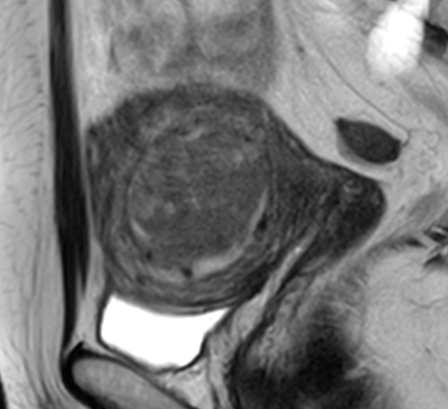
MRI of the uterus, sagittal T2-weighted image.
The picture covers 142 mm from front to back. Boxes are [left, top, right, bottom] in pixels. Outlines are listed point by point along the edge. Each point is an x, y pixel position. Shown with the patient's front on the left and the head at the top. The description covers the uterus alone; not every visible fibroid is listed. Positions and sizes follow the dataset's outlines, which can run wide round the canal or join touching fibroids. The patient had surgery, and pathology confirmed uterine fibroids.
Level: through the lateral part of the uterus. A 5.5 x 4.4 cm fibroid is seen.